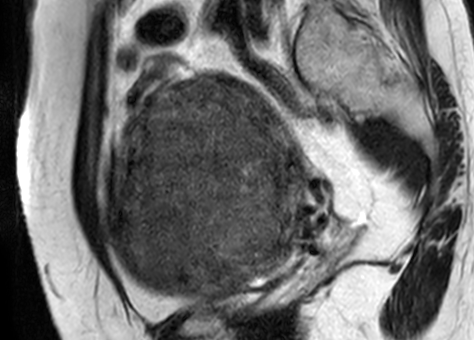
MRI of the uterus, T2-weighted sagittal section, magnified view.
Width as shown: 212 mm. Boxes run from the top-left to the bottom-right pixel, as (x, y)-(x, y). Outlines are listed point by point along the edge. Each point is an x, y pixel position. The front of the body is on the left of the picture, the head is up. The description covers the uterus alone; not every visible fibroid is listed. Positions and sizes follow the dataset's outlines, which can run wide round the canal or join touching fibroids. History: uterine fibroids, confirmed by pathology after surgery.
The plane lies through the lateral part of the uterus. A fibroid measures 83 x 75 mm. It is about isointense to the myometrium on T2.
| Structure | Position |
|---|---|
| whole uterus | outline (196, 70) (229, 73) (261, 91) (297, 135) (310, 162) (311, 190) (295, 248) (282, 264) (220, 294) (178, 296) (143, 288) (120, 263) (107, 232) (103, 175) (113, 140) (136, 106) (164, 83) |
| fibroid | outline (199, 102) (238, 114) (272, 147) (278, 243) (263, 260) (201, 255) (178, 277) (158, 279) (136, 263) (127, 207) (144, 185) (152, 161) (151, 118) |